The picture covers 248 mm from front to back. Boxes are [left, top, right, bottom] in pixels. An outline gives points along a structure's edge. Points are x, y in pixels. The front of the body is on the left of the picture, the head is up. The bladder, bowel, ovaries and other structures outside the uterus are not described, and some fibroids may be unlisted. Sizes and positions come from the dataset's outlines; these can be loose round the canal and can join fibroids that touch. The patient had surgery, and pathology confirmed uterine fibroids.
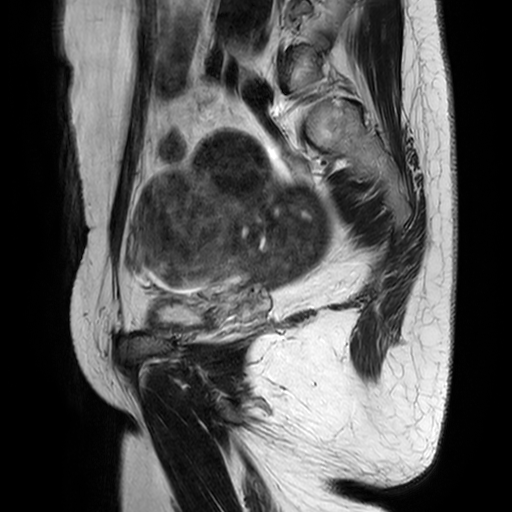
Pelvic MRI, sagittal T2 slice.
Findings: This image runs through the lateral part of the uterus, away from the endometrium. Three fibroids are recorded on this image. Fibroid 1 at (178, 235): 5.8 x 4.4 cm, T2 isointense to the myometrium. Fibroid 2 at (288, 232): 4.9 x 4.3 cm, subserosal. Fibroid 3 at (236, 164): 3.7 x 3.1 cm, intramural/subserosal, T2 hypointense to the myometrium.
Impression: Multiple uterine fibroids, the largest 5.8 x 4.4 cm in this plane.